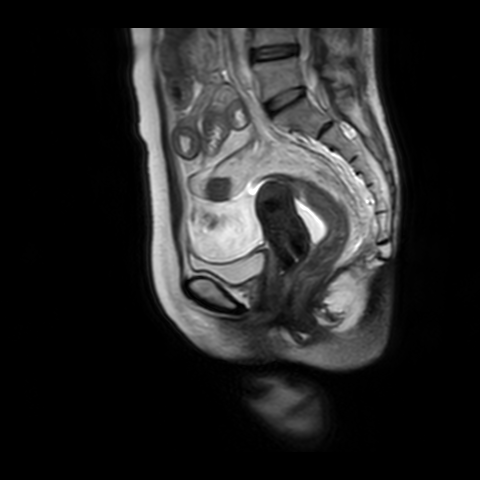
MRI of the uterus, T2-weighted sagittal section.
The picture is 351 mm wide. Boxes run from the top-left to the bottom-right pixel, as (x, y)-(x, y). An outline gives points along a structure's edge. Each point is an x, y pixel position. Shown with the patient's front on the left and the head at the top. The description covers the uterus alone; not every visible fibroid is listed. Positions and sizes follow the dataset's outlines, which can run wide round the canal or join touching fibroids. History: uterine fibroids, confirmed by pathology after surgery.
This image runs through the uterine canal. An 11 x 10 mm myoma is seen. It is T2 hypointense to the myometrium. A 2 mm nabothian cyst is seen.
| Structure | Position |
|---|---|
| whole uterus | outline (267, 181) (282, 184) (291, 191) (295, 212) (309, 234) (306, 257) (290, 269) (281, 266) (263, 234) (255, 211) (257, 193) |
| uterine canal | outline (286, 243) (290, 250) (297, 258) (295, 259) (295, 261) (296, 262) (298, 261) (299, 262) (295, 263) (293, 257) (286, 246) |
| myoma | box (265, 197)-(278, 210) |
| nabothian cyst | box (296, 259)-(298, 261) |